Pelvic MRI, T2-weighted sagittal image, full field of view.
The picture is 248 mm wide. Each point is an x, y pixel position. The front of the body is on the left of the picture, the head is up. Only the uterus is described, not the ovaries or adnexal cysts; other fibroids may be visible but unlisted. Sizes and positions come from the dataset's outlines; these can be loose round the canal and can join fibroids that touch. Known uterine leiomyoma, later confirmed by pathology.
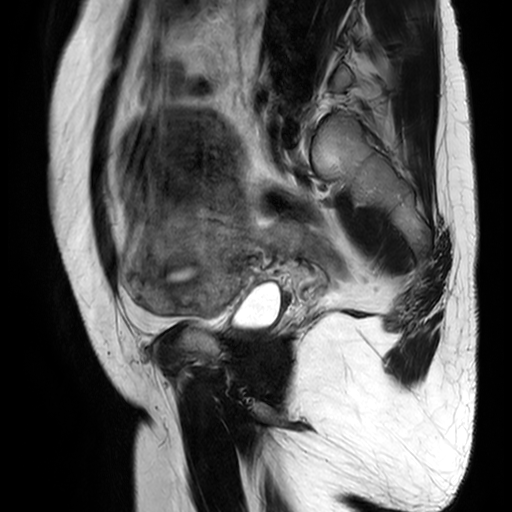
Level: through the body of the uterus and its endometrium. There is a 41 x 38 mm myoma. It is larger on neighboring slices. It is hypointense to the myometrium on T2.